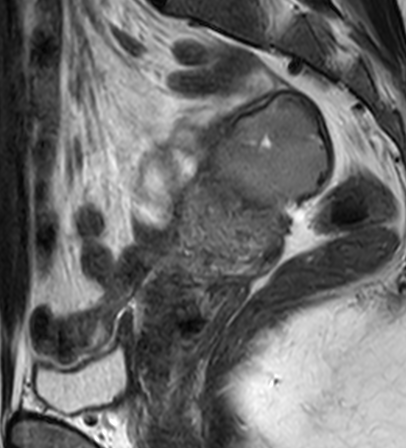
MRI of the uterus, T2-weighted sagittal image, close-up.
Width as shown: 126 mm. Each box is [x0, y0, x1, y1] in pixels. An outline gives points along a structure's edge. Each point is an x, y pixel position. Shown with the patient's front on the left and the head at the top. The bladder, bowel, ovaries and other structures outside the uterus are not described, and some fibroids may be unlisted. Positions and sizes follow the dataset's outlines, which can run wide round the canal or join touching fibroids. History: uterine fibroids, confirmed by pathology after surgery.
Findings: The slice passes through the lateral part of the uterus. A myoma measures 38 x 34 mm. It is about isointense to the myometrium on T2.
Impression: Uterine myoma, 38 x 34 mm in this plane.